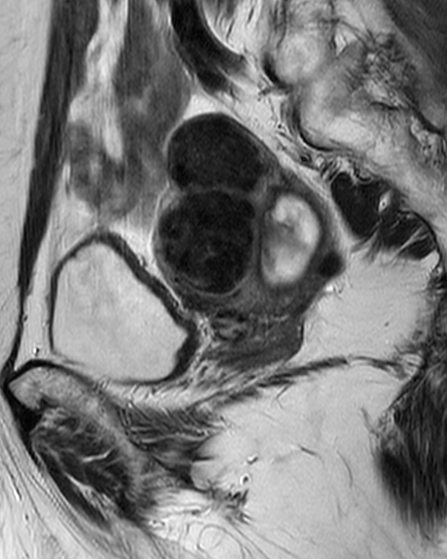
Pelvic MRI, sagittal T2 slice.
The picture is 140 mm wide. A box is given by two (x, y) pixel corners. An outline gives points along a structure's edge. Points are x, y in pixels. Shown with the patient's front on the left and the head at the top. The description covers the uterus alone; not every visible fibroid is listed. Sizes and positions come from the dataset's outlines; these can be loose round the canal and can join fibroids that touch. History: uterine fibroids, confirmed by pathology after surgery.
This image runs through the body of the uterus and its endometrium. Three myomas are recorded on this image. Myoma 1: 33 x 32 mm, in the anterior body just above the isthmus, T2 hypointense to the myometrium. Myoma 2: 32 x 27 mm, intramural/subserosal, in the anterior fundus, T2 hypointense to the myometrium. Myoma 3: 8 x 6 mm, intramural/subserosal, in the posterior uterine body. Endometrial thickness is about 9 mm here.
The whole uterus is seen at box (153, 113)-(344, 321).
Endometrial canal: box (261, 193)-(319, 293).
Myoma 1 is seen at box (158, 191)-(251, 292).
Myoma 2 is seen at box (167, 113)-(267, 190).
Myoma 3 lies at box (320, 253)-(339, 277).